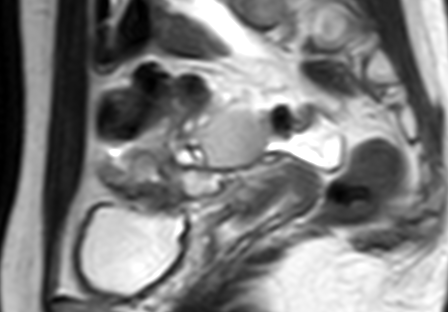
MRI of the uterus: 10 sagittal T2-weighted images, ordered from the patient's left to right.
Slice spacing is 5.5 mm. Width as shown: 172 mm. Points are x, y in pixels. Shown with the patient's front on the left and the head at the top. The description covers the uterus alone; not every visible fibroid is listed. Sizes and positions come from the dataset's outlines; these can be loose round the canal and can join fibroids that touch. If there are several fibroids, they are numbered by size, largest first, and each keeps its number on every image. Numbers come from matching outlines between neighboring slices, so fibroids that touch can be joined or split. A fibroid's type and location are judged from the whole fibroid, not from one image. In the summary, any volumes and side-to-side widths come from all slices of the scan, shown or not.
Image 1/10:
The slice passes through the left lateral part of the uterus.
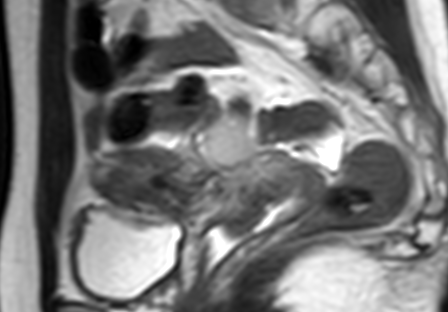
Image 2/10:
Level: through the left lateral part of the uterus, away from the endometrium.
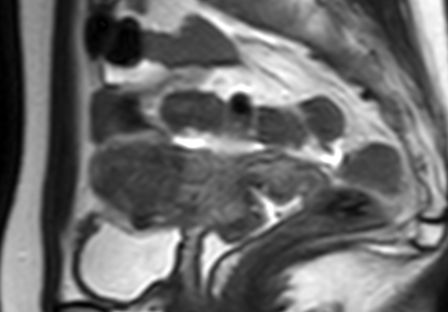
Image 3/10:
The plane lies through the cervix and its canal but beside the endometrium. One fibroid is recorded on this image. Fibroid 4 at (140, 219): 9 x 8 mm, subserosal, off the anterior body.
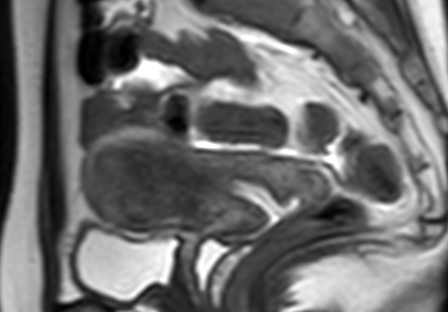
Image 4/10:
The slice passes through the cervix and its canal but beside the endometrium.
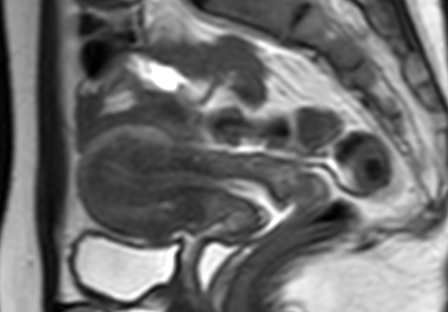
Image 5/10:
Level: through the endometrial and endocervical canals. Three fibroids are recorded on this image. Fibroid 1 at (191, 211): 11 x 8 mm, intramural, in the anterior body just above the isthmus, T2 hypointense to the myometrium. Fibroid 2 at (156, 232): 11 x 9 mm, intramural/subserosal, in the anterior uterine body. Fibroid 3 at (195, 164): 11 x 8 mm, submucosal. The distance from fibroid 1 to the endometrium is 6 mm.
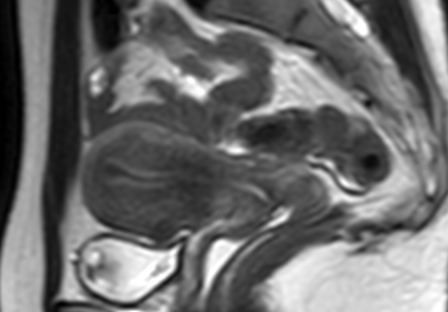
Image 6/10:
Level: along the endocervical canal and up the endometrial canal. One fibroid is recorded on this image. Fibroid 2 at (164, 228): 10 x 8 mm, intramural/subserosal, in the anterior body.
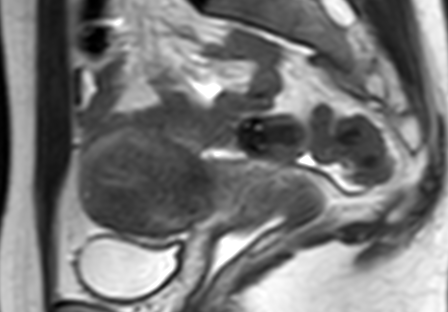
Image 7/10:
Level: through the endometrial canal.
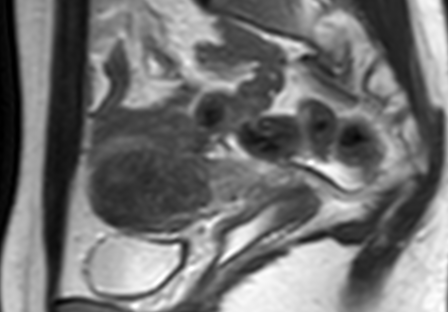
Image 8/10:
Level: through the edge of the endometrial canal.
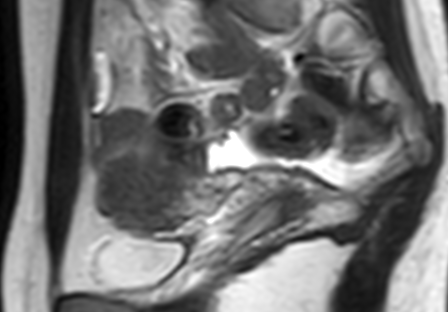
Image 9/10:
The plane lies through the right lateral part of the uterus.
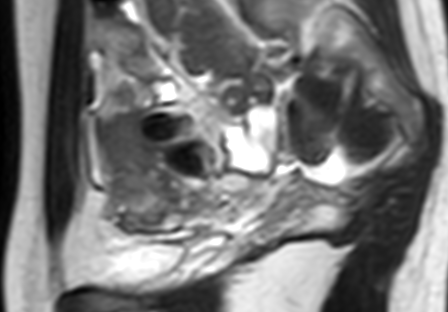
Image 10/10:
This image runs through the right lateral part of the uterus, away from the endometrium.
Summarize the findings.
- The uterus is anteverted.
- Uterine size with any fibroids: about 92 x 44 x 55 mm, 100 mL.
- At least four fibroids are recorded.
- Fibroid 1, the largest (image 5): 11 x 8 mm, intramural, low in the anterior body, near the isthmus, T2 hypointense to the myometrium.
- Fibroid 2 (image 5): 11 x 9 mm, intramural/subserosal, in the anterior body.
- Fibroid 3 (image 5): 11 x 8 mm, submucosal.